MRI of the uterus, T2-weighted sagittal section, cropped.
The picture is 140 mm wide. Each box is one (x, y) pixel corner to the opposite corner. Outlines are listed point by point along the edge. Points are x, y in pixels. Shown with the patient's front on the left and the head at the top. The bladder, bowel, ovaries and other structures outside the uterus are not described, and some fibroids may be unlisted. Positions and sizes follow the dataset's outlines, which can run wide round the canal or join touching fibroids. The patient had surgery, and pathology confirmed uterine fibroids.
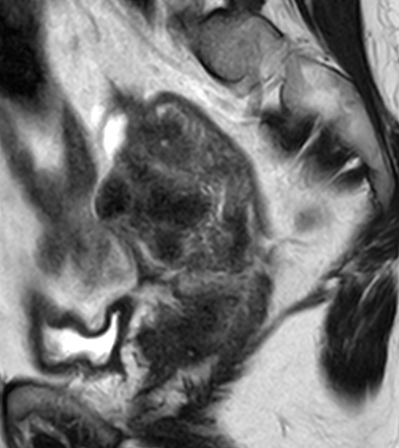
The plane lies through the edge of the endometrial canal. Eight fibroids are recorded on this image. Fibroid 1: 2.1 x 1.6 cm, intramural, in the anterior body, T2 hypointense to the myometrium. Fibroid 2: 1.6 x 1.2 cm, intramural/subserosal, in the anterior body, T2 hypointense to the myometrium. Fibroid 3: 1.2 x 1.1 cm, intramural, in the posterior body just below the fundus, T2 isointense to the myometrium. Fibroid 4: 1.2 x 0.9 cm, intramural, in the anterior uterine body, T2 hypointense to the myometrium. Fibroid 5: 10 x 8 mm, intramural, at the anterior fundus. Fibroid 6: 10 x 7 mm, intramural, at the fundus. Fibroid 7: 9 x 7 mm, intramural, at the posterior fundus. Fibroid 8: 7 x 6 mm, intramural, in the anterior fundus.
The whole uterus occupies box (94, 91) to (264, 295).
The endometrium is seen at box (162, 139) to (169, 145).
Fibroid 1 is seen at box (147, 186) to (206, 224).
Fibroid 2 lies at box (96, 179) to (129, 219).
Fibroid 3 occupies box (203, 142) to (233, 169).
Fibroid 4 lies at box (156, 231) to (180, 258).
Fibroid 5 is seen at box (133, 163) to (158, 180).
Fibroid 6 is seen at box (143, 115) to (161, 141).
Fibroid 7: box (162, 109) to (185, 128).
Fibroid 8 lies at box (130, 145) to (149, 159).